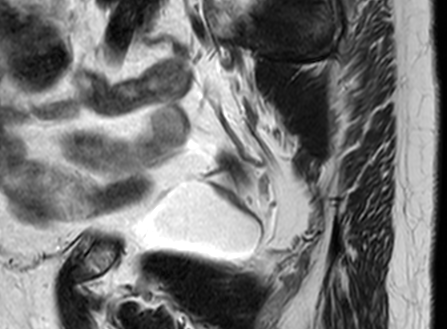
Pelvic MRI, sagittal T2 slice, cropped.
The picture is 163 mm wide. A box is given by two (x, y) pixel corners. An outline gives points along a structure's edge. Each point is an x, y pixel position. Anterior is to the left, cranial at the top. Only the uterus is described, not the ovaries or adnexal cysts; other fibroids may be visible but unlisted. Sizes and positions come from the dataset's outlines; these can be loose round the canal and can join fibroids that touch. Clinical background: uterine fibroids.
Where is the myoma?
Box (217, 150)-(247, 180).
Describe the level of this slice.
The plane lies through a fibroid, away from the endometrium.
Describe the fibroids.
A 1.3 x 0.7 cm myoma is seen at (228, 160). This slice cuts it off-center.